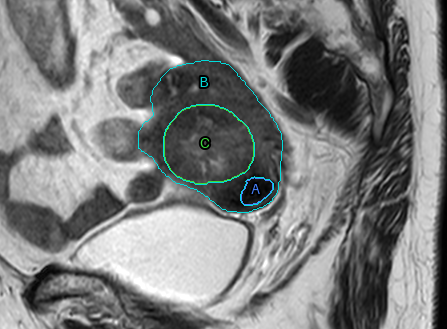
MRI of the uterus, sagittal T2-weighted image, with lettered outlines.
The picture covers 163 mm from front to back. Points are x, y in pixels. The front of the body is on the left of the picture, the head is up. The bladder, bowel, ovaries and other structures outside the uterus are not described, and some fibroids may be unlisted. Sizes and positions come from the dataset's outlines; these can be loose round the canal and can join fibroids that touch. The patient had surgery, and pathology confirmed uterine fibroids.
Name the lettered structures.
A: fibroid 2
B: myometrium
C: fibroid 1
The slice passes through the lateral part of the uterus. This slice shows at least two fibroids. Fibroid 1 at (204, 144): 34 x 29 mm, T2 isointense to the myometrium. Fibroid 2 at (257, 189): 13 x 9 mm, T2 hypointense to the myometrium.